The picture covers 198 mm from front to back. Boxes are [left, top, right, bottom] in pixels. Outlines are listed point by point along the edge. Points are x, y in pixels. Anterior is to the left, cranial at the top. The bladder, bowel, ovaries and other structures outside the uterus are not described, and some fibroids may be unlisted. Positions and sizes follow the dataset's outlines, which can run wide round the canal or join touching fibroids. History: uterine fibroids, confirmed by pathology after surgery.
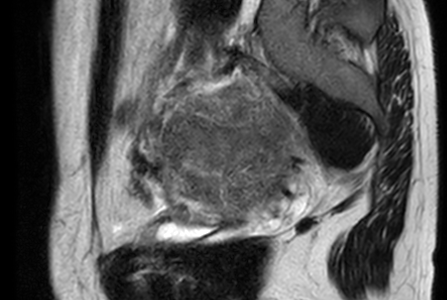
MRI of the pelvis, T2-weighted sagittal image, cropped.
The plane lies through the lateral part of the uterus. A 6.8 x 6.1 cm leiomyoma is seen. It is about isointense to the myometrium on T2.